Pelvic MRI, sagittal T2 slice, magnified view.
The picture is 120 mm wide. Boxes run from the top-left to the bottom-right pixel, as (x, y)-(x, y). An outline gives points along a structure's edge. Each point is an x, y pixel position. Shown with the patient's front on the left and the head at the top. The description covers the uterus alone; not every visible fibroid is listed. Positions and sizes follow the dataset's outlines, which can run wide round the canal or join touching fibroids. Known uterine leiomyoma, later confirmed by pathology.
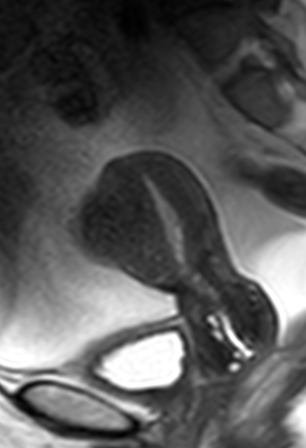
Findings: This image runs through the endometrial and endocervical canals. Size of the uterus in this plane: 9.9 x 5.6 cm, myomas included. A 3.3 x 3.0 cm intramural/subserosal myoma is seen high in the anterior body, near the fundus. It bulges the serosal contour. Endometrial thickness is about 6 mm here. There are nabothian cysts, up to 1.1 cm.
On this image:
- Uterus with any fibroids: box (73, 150)-(277, 373)
- Endometrial canal: outline (144, 173) (150, 177) (162, 196) (177, 213) (183, 234) (183, 257) (194, 273) (200, 273) (213, 286) (219, 294) (217, 301) (183, 280) (179, 263) (175, 259) (175, 250) (167, 240) (163, 219) (156, 209) (156, 202) (142, 179)
- Endocervical canal: outline (221, 305) (227, 307) (225, 313) (231, 317) (231, 328) (250, 349) (255, 351) (254, 357) (242, 361) (232, 355) (238, 348) (227, 338) (221, 324) (221, 319) (217, 315) (217, 309)
- Myoma: box (73, 188)-(145, 266)
- Nabothian cyst 1: box (207, 314)-(221, 340)
- Nabothian cyst 2: box (226, 362)-(241, 373)
Impression: Intramural/subserosal uterine myoma, 3.3 x 3.0 cm in this plane.